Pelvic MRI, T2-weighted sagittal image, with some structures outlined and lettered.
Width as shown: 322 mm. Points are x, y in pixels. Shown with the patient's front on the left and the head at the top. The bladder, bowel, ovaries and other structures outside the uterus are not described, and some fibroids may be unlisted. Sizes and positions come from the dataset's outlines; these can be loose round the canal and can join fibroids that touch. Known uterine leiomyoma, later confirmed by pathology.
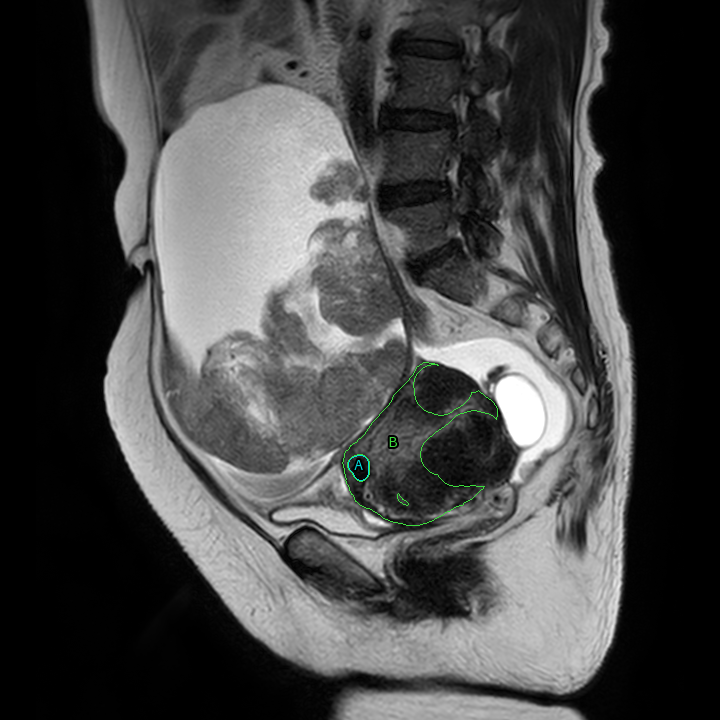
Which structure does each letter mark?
A: leiomyoma 3
B: myometrium
This image runs through the canal at the isthmus. This slice shows at least three leiomyomas. Leiomyoma 1 at (471, 450): 42 x 35 mm. Leiomyoma 2 at (440, 390): 29 x 22 mm, intramural/subserosal. Leiomyoma 3 at (359, 465): 12 x 10 mm, intramural. All are T2 hypointense to the myometrium.